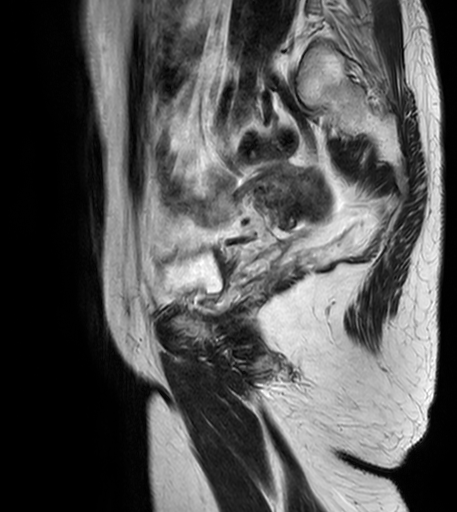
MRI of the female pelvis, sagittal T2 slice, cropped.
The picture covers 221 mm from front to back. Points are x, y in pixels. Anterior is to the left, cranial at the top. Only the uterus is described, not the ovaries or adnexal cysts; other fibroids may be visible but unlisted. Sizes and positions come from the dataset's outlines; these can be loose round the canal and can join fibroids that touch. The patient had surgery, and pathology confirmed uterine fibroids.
Level: through the lateral part of the uterus.
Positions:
- Myometrium: (283, 192)